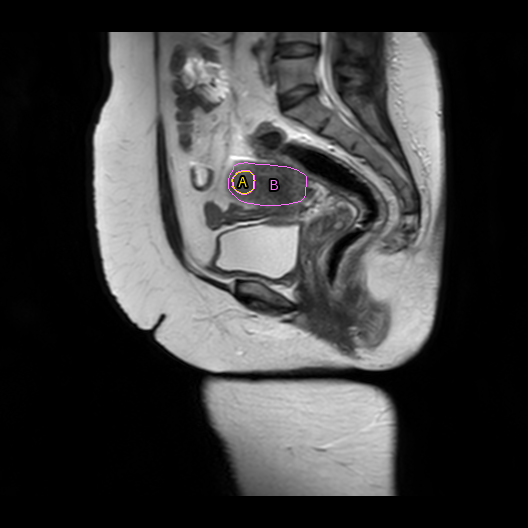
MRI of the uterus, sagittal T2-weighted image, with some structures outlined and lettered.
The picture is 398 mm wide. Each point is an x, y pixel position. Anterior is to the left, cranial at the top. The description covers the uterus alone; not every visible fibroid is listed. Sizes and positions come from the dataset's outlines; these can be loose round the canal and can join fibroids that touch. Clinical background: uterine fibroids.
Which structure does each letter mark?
A: fibroid
B: myometrium
Level: through the lateral part of the uterus, away from the endometrium. A 19 x 18 mm fibroid is seen at (243, 182). It is T2 isointense to the myometrium.